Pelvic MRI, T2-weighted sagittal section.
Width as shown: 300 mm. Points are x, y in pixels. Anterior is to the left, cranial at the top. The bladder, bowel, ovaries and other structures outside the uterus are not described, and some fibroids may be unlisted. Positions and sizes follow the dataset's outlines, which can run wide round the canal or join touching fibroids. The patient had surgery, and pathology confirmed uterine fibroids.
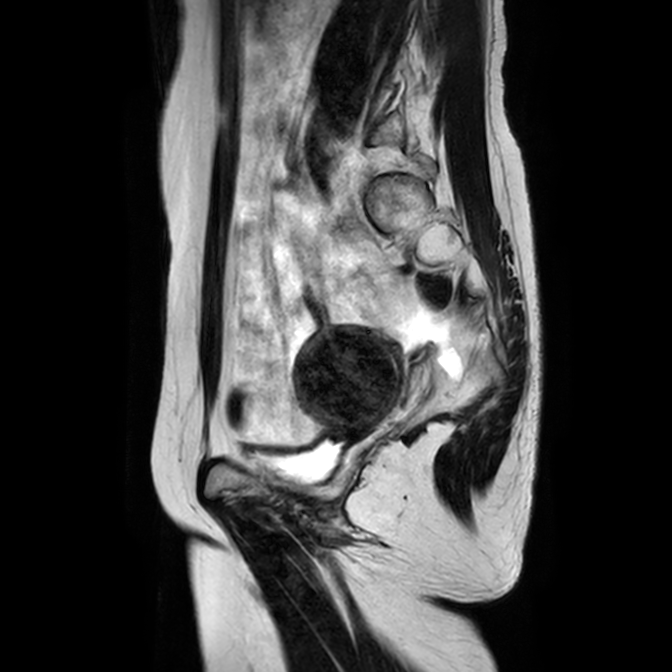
The slice passes through the lateral part of the uterus, away from the endometrium. There is a 44 x 40 mm intramural/subserosal myoma. It is T2 hypointense to the myometrium.